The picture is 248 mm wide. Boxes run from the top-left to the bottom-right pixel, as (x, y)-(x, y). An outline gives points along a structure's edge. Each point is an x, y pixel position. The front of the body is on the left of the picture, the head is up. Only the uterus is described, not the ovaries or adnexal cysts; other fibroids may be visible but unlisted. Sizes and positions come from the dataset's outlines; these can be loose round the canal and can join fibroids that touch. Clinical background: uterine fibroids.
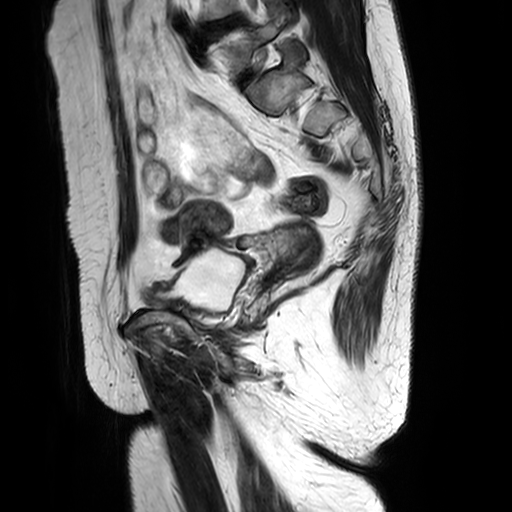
MRI of the pelvis, T2-weighted sagittal image, whole slice.
This image runs through the lateral part of the uterus, away from the endometrium. A 1.9 x 1.6 cm myoma is seen. It has intermediate T2 signal.
Uterus with any fibroids: outline (290, 219) (308, 221) (318, 229) (321, 237) (321, 250) (318, 257) (310, 267) (303, 270) (283, 268) (275, 258) (276, 247) (271, 238) (272, 232) (280, 222).
Myoma: outline (277, 231) (300, 231) (306, 233) (310, 236) (311, 243) (296, 259) (285, 261) (278, 252) (278, 242) (274, 236).